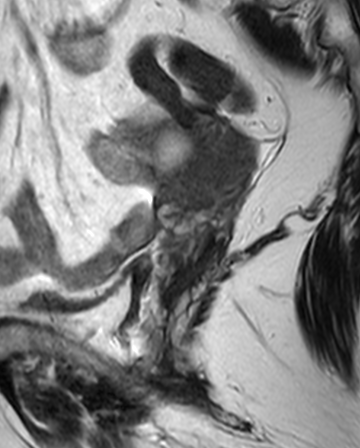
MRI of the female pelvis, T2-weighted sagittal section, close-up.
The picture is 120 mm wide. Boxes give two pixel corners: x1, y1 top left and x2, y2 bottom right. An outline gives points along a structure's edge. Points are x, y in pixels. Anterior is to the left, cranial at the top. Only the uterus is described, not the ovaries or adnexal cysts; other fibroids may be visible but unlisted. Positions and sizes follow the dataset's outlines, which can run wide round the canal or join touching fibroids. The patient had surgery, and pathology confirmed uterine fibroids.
The slice passes through the lateral part of the uterus.
Whole uterus: box x1=153 y1=137 x2=256 y2=213.